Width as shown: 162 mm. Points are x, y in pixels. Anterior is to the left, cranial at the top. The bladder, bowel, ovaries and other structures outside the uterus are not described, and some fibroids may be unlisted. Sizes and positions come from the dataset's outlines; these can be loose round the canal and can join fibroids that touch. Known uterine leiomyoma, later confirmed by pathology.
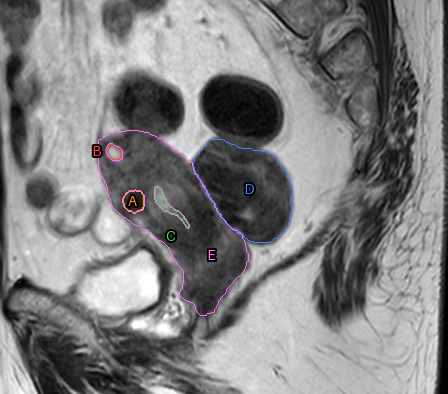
Pelvic MRI, T2-weighted sagittal section, with some structures outlined and lettered.
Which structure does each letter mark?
A: fibroid 2
B: endometrium
C: endometrium
D: fibroid 1
E: myometrium
The slice passes through the body of the uterus and its endometrium. This slice shows at least two fibroids. Fibroid 1 at (250, 189): 44 x 29 mm, at the posterior isthmus. Fibroid 2 at (134, 201): 9 x 8 mm, in the anterior body.